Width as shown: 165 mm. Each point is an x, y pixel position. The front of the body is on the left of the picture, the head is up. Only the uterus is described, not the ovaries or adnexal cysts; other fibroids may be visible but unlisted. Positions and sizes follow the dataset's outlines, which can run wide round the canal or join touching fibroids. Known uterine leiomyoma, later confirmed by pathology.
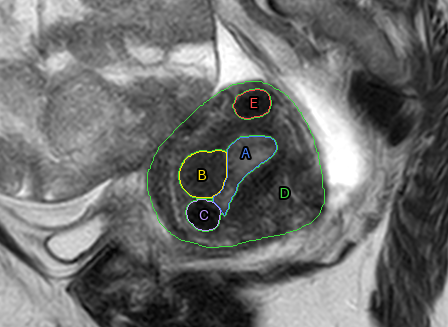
MRI of the pelvis, T2-weighted sagittal section, with lettered outlines.
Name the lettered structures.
A: endometrium
B: myoma 1
C: myoma 3
D: myometrium
E: myoma 2
This image runs through the body of the uterus and its endometrium. At least three myomas are seen. Myoma 1 at (202, 175): 21 x 18 mm, submucosal, in the anterior uterine body. Myoma 2 at (257, 102): 14 x 10 mm, at the anterior fundus. Myoma 3 at (204, 215): 13 x 12 mm, submucosal. All are hypointense to the myometrium on T2.